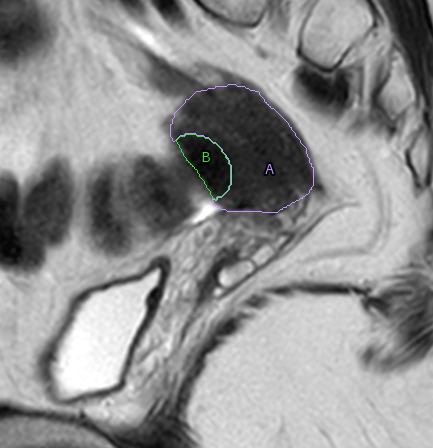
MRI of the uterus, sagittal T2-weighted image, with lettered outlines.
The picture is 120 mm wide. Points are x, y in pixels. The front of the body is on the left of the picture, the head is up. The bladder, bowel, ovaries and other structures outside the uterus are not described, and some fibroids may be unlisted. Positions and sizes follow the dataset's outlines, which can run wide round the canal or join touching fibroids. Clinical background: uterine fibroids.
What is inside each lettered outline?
A: myometrium
B: myoma
This image runs through the lateral part of the uterus. There is a 20 x 10 mm myoma at (212, 165). On T2 it is hypointense relative to the myometrium.